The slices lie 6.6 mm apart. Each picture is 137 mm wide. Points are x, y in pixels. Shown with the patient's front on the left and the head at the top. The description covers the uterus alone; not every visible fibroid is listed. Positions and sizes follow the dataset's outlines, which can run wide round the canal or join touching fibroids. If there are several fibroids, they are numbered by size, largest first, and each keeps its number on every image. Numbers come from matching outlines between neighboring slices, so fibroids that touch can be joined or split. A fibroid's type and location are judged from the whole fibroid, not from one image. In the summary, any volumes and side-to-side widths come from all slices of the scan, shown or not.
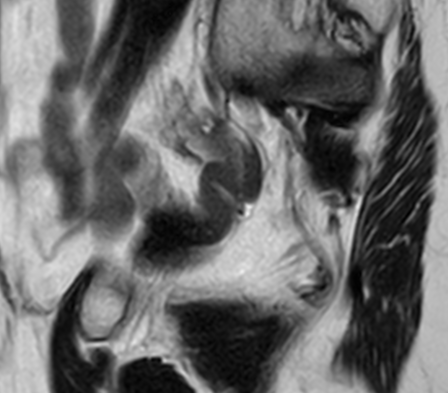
Pelvic MRI: 10 sagittal T2-weighted images, ordered from the patient's right to left.
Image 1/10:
The plane lies through a fibroid, away from the endometrium. At least one fibroid is seen. Fibroid 1 at (166, 233): 14 x 12 mm, T2 hypointense to the myometrium.
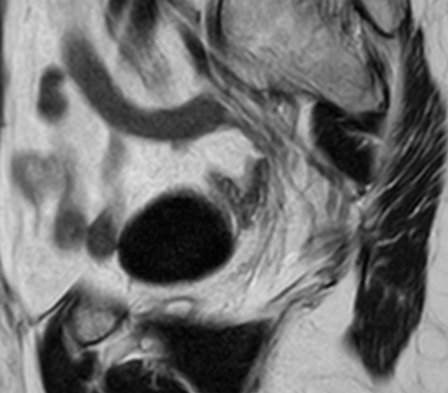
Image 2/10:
The slice passes through a fibroid, away from the endometrium. One fibroid is recorded on this image. Fibroid 1 at (184, 235): 37 x 30 mm, T2 hypointense to the myometrium.
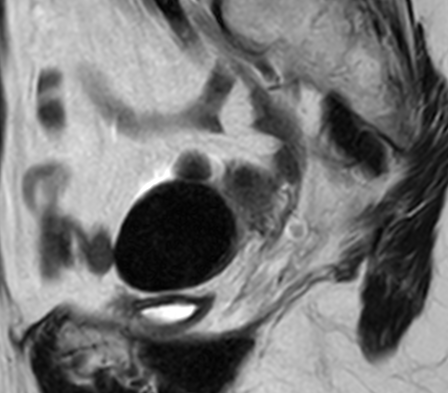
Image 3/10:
The slice passes through the right lateral part of the uterus. This slice shows at least three fibroids. Fibroid 1 at (179, 233): 41 x 34 mm, T2 hypointense to the myometrium. Fibroid 3 at (249, 184): 21 x 14 mm, intramural/subserosal, heterogeneous T2 signal. Fibroid 5 at (191, 163): 13 x 10 mm, intramural/subserosal.
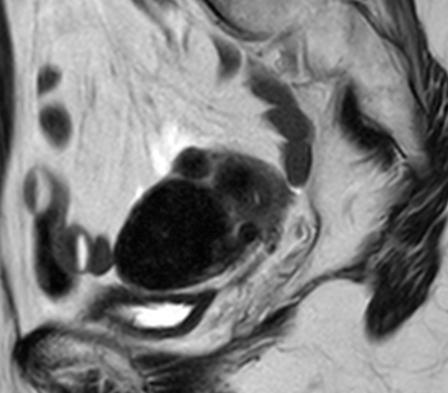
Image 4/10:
Level: through the myometrium, at the margin of the endometrial canal. At least two fibroids are seen. Fibroid 1 at (179, 235): 53 x 34 mm, T2 hypointense to the myometrium. Fibroid 5 at (194, 163): 13 x 11 mm, intramural/subserosal.
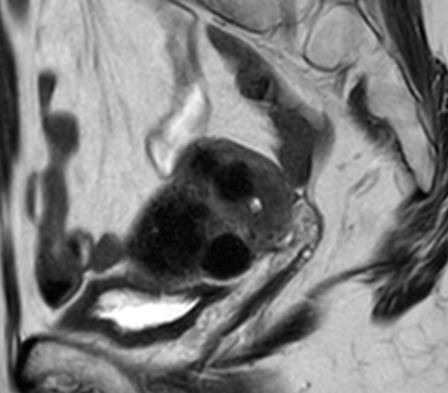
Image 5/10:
The slice passes through the myometrium, at the margin of the endometrial canal. Two fibroids are recorded on this image. Fibroid 1 at (170, 235): 39 x 29 mm. Fibroid 2 at (233, 181): 25 x 14 mm. Both are T2 hypointense to the myometrium.
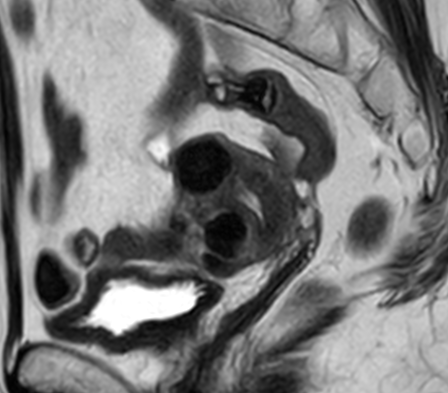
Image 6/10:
The plane lies through the endometrial canal. This slice shows at least four fibroids. Fibroid 1 at (178, 222): 7 x 6 mm. Fibroid 2 at (202, 163): 20 x 19 mm, intramural/subserosal, T2 hypointense to the myometrium. Fibroid 4 at (225, 233): 15 x 14 mm, intramural, T2 hypointense to the myometrium. Fibroid 7 at (210, 262): 16 x 7 mm, intramural/subserosal, T2 hypointense to the myometrium.
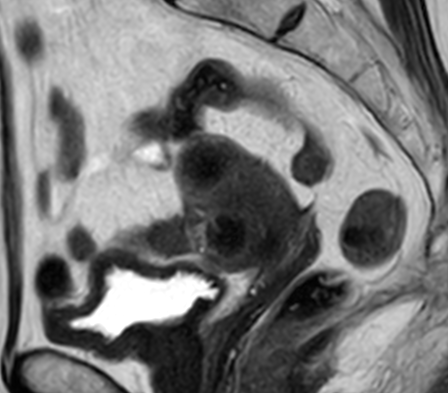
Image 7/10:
The plane lies through the edge of the endometrial canal. At least three fibroids are seen. Fibroid 2 at (210, 163): 17 x 14 mm, intramural/subserosal. Fibroid 4 at (225, 233): 14 x 13 mm, intramural. Fibroid 6 at (269, 248): 11 x 9 mm. All are hypointense to the myometrium on T2. A 3 mm nabothian cyst is seen.
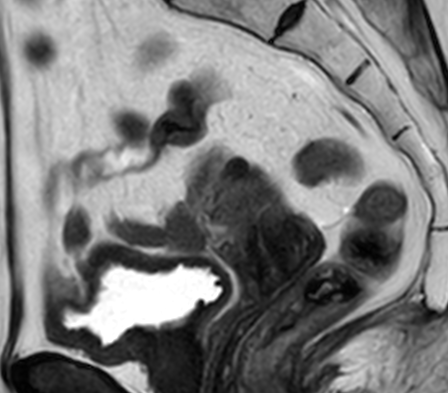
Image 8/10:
Level: through the cervix and its canal but beside the endometrium. One fibroid is recorded on this image. Fibroid 8 at (236, 168): 9 x 8 mm, intramural/subserosal.
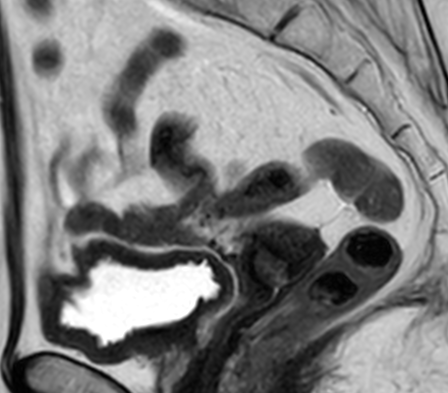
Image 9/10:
Level: through the cervix.
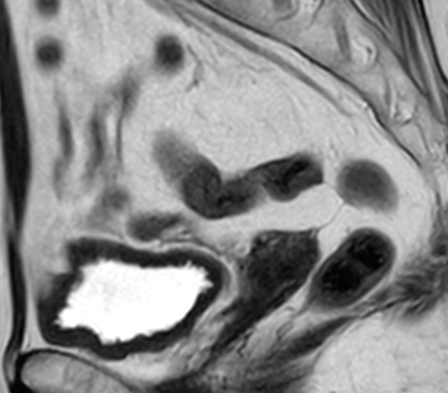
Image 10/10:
The slice passes through the cervix.
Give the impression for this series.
- Eight fibroids are numbered.
- Fibroid 1, the largest (image 4): 53 x 34 x 40 mm, T2 hypointense to the myometrium.
- Fibroid 2 (image 6): 20 x 19 mm, intramural/subserosal, T2 hypointense to the myometrium.
- Fibroid 3 (image 3): 21 x 14 mm, intramural/subserosal, heterogeneous T2 signal.
- Total fibroid volume is about 36 mL.
- One nabothian cyst of 3 mm.